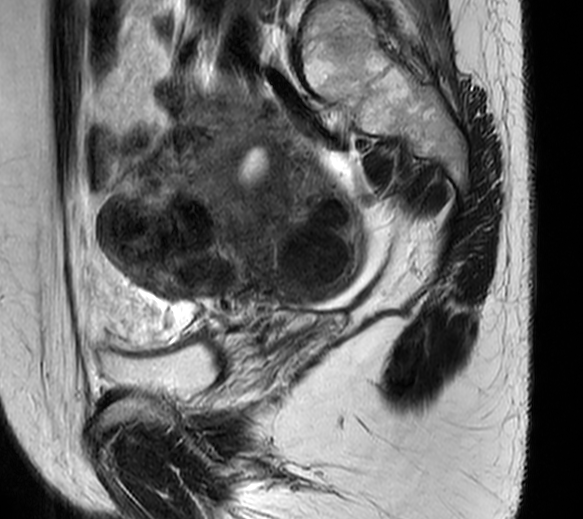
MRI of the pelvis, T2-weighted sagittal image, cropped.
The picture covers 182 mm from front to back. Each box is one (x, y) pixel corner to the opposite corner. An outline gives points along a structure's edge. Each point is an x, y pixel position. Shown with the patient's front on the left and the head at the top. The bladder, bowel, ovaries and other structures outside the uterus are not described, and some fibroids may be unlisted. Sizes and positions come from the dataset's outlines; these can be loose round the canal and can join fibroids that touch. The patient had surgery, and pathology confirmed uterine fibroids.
The plane lies through the body of the uterus and its endometrium. This slice shows at least four fibroids. Fibroid 1: 29 x 22 mm, intramural, in the posterior body. Fibroid 2: 18 x 15 mm, in the anterior body. Fibroid 3: 16 x 15 mm, intramural, in the anterior uterine body. Fibroid 4: 18 x 11 mm, intramural, in the anterior body just above the isthmus. All are T2 hypointense to the myometrium. The distance from fibroid 1 to the endometrium is 17 mm.
The uterus lies at box (95, 96) to (362, 301).
The endometrial canal occupies box (238, 144) to (268, 196).
Fibroid 1: box (276, 200) to (348, 285).
Fibroid 2 is seen at box (157, 202) to (212, 248).
Fibroid 3: box (101, 198) to (149, 242).
Fibroid 4 is seen at box (178, 254) to (234, 288).